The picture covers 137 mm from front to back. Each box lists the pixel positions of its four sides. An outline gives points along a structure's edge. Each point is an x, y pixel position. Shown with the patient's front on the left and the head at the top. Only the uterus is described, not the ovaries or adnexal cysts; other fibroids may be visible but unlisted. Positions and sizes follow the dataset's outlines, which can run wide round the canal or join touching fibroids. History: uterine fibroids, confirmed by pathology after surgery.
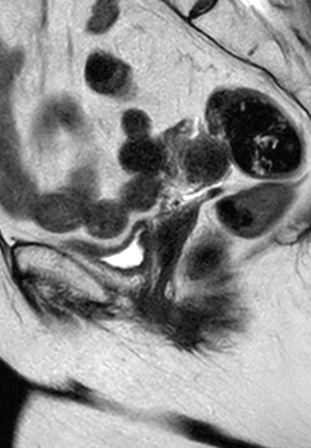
MRI of the uterus, sagittal T2-weighted image, close-up.
The slice passes through a fibroid, away from the endometrium. Two myomas are recorded on this image. Myoma 1 at (204, 158): 2.3 x 2.3 cm, heterogeneous T2 signal. Myoma 2 at (148, 156): 2.3 x 1.8 cm, T2 hypointense to the myometrium.